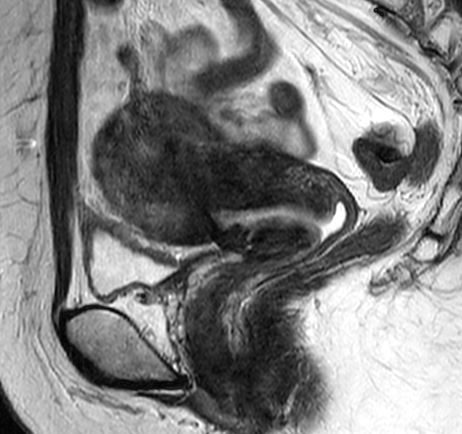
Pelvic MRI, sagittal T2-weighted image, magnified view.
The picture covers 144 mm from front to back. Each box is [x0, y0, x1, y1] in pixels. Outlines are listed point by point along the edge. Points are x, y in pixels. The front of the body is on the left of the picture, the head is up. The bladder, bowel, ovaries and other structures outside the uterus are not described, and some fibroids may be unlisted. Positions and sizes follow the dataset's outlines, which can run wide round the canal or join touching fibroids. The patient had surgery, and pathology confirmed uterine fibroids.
The slice passes through the cervix and its canal but beside the endometrium.
Uterus: box [91, 93, 338, 255].
The endocervical canal occupies outline 274,207 304,210 328,221 329,230 319,239 311,228 293,222 272,222 258,227 231,222 221,228 212,219 213,213 265,211.